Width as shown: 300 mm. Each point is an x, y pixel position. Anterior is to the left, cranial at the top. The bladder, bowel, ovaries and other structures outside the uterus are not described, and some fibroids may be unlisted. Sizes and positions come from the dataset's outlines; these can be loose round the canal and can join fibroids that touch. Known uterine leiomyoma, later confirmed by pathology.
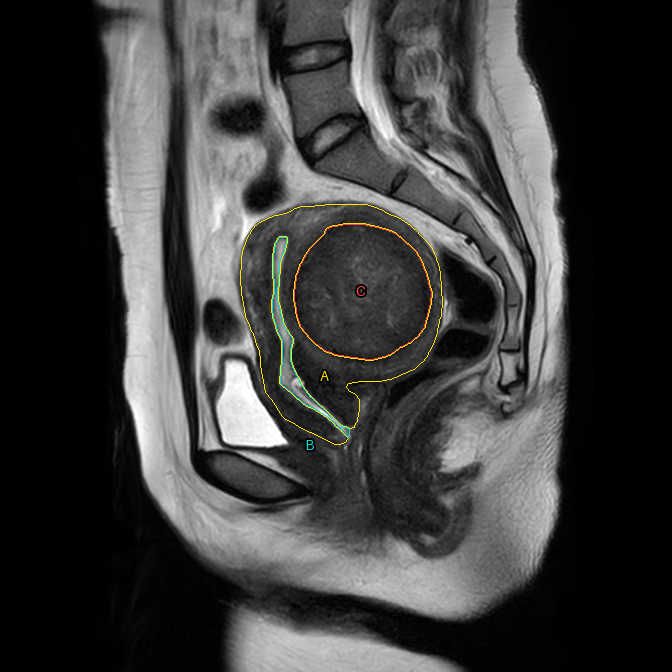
MRI of the uterus, T2-weighted sagittal image, with some structures outlined and lettered.
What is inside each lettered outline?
A: myometrium and cervical stroma
B: endometrial and endocervical canal
C: fibroid
This image runs along the endocervical canal and up the endometrial canal. There is a 63 x 62 mm intramural fibroid in the posterior body. It is T2 isointense to the myometrium.